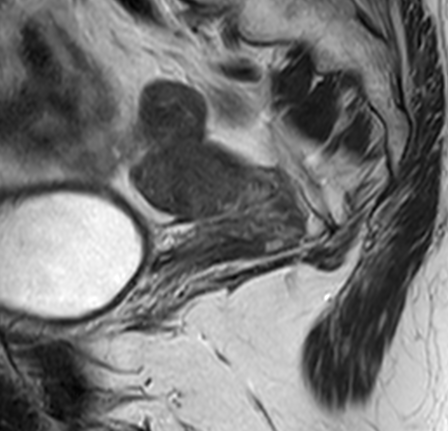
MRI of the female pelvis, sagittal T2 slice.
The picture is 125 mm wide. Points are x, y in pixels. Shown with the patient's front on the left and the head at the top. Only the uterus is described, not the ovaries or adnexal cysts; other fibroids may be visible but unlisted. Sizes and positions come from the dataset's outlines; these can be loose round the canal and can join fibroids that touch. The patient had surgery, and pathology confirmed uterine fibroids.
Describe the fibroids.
There is a 5 x 5 mm intramural/subserosal fibroid at (136, 171). It lies mostly within the myometrium and has a subserosal part.
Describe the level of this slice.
The plane lies through the lateral part of the uterus, away from the endometrium.
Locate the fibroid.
(136, 171).